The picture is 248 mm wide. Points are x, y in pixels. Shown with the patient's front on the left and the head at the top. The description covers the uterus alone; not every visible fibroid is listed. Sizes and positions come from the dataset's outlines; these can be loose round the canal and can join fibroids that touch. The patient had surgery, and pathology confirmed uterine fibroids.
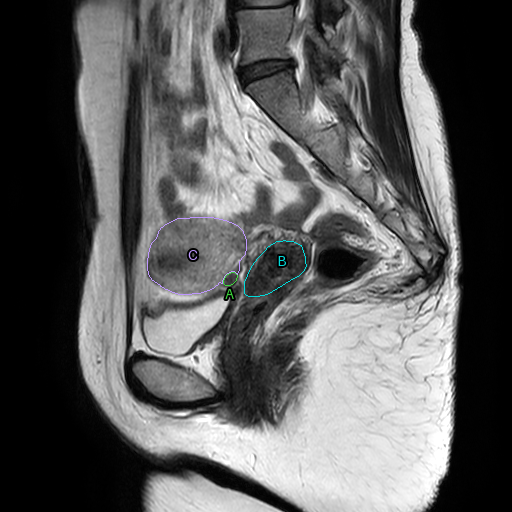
MRI of the pelvis, sagittal T2 slice, with lettered outlines.
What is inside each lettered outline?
A: myoma
B: myometrium
C: myometrium
The plane lies through the lateral part of the uterus, away from the endometrium. There is an 8 x 6 mm myoma at (231, 278). It is larger on neighboring slices.